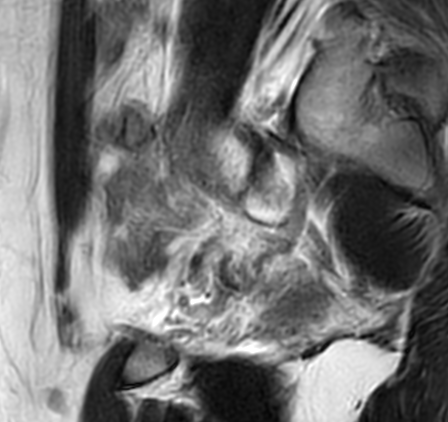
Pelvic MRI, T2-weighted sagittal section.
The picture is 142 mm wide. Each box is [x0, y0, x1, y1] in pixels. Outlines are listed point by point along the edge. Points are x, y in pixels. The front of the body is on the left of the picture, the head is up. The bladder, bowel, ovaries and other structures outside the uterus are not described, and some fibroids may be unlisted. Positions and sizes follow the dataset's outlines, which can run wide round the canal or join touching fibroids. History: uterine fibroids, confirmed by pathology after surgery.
The slice passes through the lateral part of the uterus.
[{"name": "uterus with any fibroids (part 1)", "at": "outline 120,161 177,187 213,216 209,226 177,240 139,287 122,278 108,250 108,184"}, {"name": "uterus with any fibroids (part 2)", "at": "outline 297,276 311,277 326,290 329,314 325,319 270,336 250,335 252,321 281,290 284,283"}]